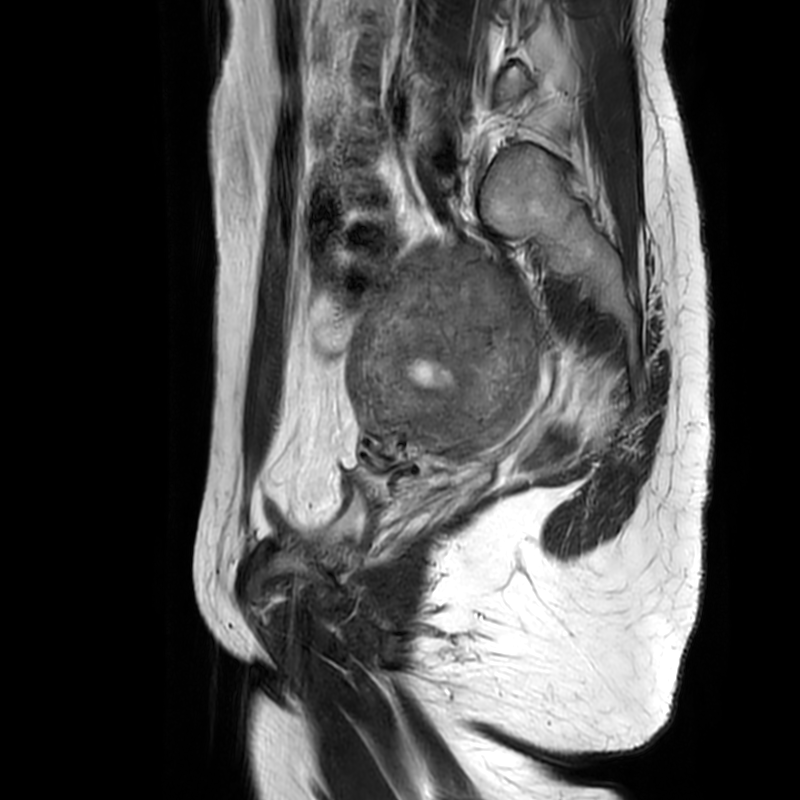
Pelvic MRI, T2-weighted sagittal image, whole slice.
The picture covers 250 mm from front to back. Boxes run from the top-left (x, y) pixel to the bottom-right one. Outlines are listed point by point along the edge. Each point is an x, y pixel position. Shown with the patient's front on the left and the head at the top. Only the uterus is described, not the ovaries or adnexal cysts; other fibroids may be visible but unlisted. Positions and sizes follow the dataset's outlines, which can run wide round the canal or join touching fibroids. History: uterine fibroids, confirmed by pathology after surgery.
Level: through the body of the uterus and its endometrium.
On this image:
- Uterus with any fibroids: box (346, 240) to (539, 462)
- Endometrium: box (409, 360) to (451, 387)